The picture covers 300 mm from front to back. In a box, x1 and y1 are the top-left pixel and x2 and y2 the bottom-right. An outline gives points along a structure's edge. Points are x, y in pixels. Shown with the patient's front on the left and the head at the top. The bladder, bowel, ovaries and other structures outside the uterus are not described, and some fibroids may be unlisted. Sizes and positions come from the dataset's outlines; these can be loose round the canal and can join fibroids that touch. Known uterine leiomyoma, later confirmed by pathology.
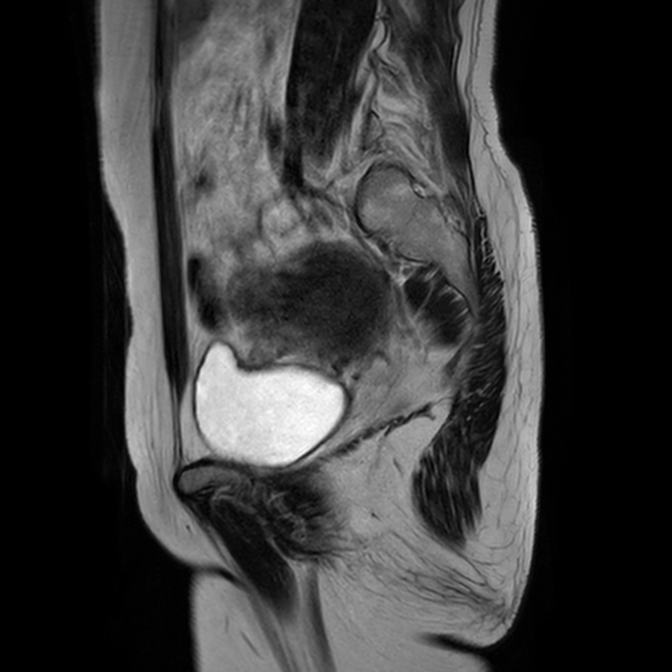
MRI of the female pelvis, T2-weighted sagittal section, whole slice.
This image runs through the lateral part of the uterus. A leiomyoma measures 5.3 x 4.2 cm. It is larger on neighboring slices. It is T2 hypointense to the myometrium.